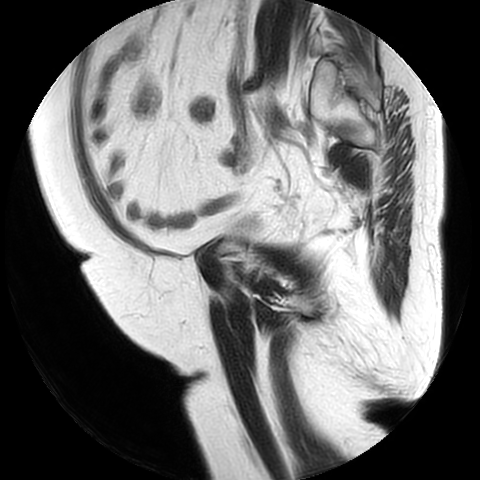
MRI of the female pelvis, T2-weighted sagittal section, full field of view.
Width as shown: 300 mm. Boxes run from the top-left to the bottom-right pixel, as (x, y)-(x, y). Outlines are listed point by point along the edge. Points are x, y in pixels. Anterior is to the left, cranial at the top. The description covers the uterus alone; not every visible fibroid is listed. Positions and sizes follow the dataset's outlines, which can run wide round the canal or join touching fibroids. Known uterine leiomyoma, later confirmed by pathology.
The plane lies through a fibroid, away from the endometrium. There is a 10 x 10 mm fibroid at (229, 159). It is larger on neighboring slices.